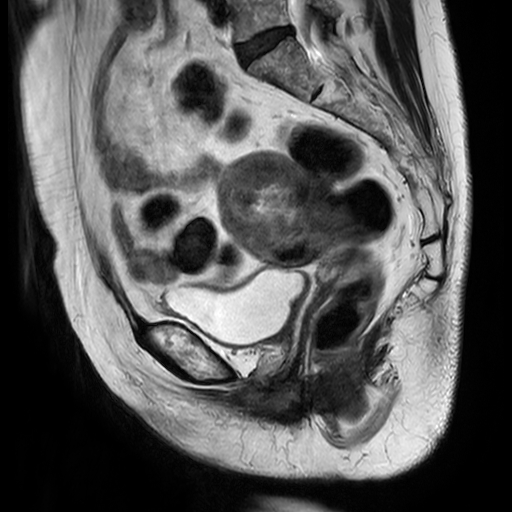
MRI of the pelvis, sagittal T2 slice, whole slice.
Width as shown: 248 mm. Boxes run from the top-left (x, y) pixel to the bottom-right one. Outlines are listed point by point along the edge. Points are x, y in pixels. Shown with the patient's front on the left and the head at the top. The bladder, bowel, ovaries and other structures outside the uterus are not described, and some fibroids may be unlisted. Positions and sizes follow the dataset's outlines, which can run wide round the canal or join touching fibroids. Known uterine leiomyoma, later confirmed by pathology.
Level: through the lateral part of the uterus. This slice shows at least two myomas. Myoma 1 at (266, 183): 39 x 29 mm, heterogeneous T2 signal. Myoma 2 at (299, 251): 17 x 9 mm, intramural, T2 hypointense to the myometrium. This slice cuts myoma 1 off-center.